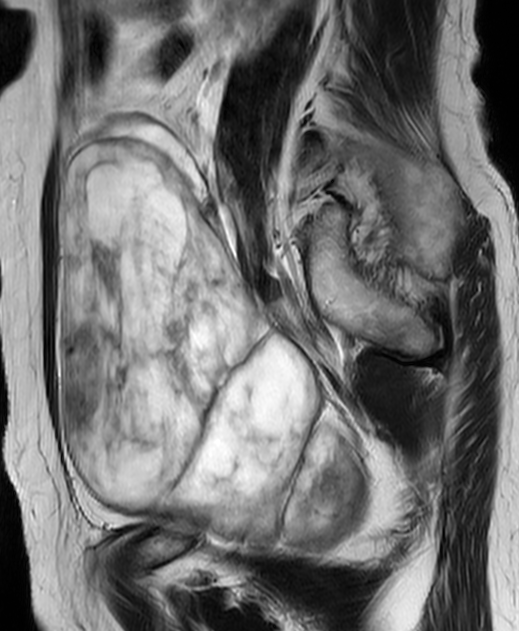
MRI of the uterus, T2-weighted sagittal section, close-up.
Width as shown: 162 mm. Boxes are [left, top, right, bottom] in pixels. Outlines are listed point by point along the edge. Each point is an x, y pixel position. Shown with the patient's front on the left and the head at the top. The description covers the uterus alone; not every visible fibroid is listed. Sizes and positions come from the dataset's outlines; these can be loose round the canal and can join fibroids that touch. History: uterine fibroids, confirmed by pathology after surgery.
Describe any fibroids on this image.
There is a 156 x 83 mm myoma. It is heterogeneous on T2, with areas of lower and higher signal.
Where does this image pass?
Level: through fibroid tissue at the edge of the uterus.
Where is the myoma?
Box [60, 107, 373, 550].